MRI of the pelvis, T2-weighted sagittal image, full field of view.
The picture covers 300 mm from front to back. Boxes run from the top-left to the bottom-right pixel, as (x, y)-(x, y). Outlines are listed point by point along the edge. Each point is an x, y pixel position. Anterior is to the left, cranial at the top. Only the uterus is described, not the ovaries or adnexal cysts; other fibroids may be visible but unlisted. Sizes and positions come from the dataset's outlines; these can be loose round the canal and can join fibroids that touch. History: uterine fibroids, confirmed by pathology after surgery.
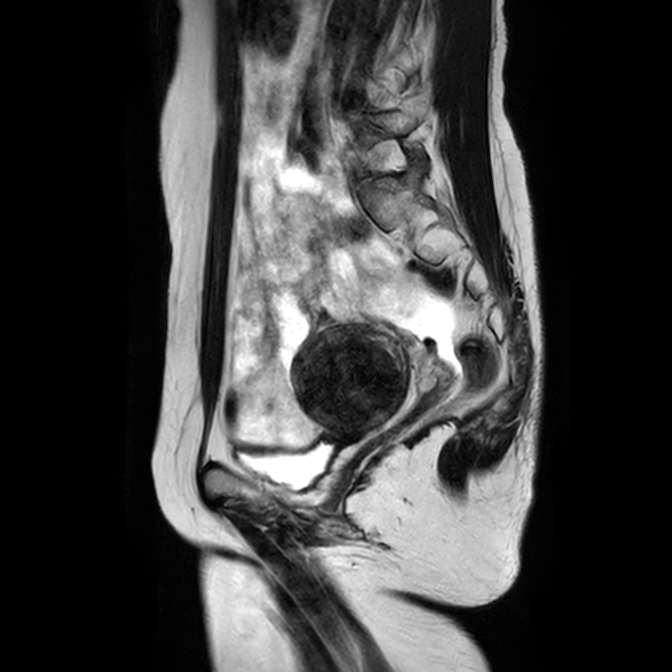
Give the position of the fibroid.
Box (301, 332)-(400, 423).
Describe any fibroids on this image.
A 45 x 42 mm intramural/subserosal fibroid is seen. It lies mostly within the myometrium and has a subserosal part. It is hypointense to the myometrium on T2.
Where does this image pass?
The plane lies through the lateral part of the uterus.